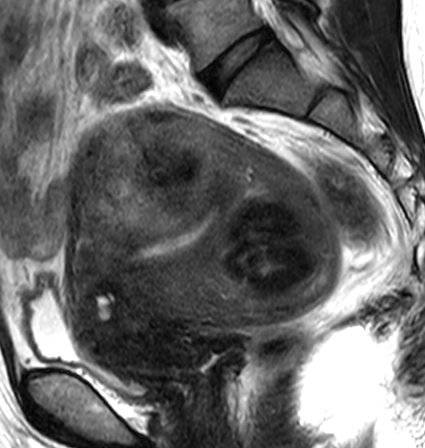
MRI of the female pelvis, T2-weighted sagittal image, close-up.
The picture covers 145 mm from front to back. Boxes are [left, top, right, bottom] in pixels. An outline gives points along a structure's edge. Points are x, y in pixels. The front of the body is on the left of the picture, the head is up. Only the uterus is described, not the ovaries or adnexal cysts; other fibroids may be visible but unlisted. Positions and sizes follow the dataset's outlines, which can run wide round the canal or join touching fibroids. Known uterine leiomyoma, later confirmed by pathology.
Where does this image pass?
Level: through the endometrial canal.
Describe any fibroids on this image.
This slice shows at least two myomas. Myoma 1 at (268, 251): 35 x 34 mm, intramural. Myoma 2 at (168, 173): 25 x 24 mm, high in the anterior body, near the fundus. Both are T2 hypointense to the myometrium. Myoma 1 lies 6 mm from the endometrium.
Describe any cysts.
There are nabothian cysts, up to 4 mm.
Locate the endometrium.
Outline 215,210 217,210 215,217 196,236 188,242 163,251 136,257 129,261 138,254 149,249 171,242 175,239 190,234.